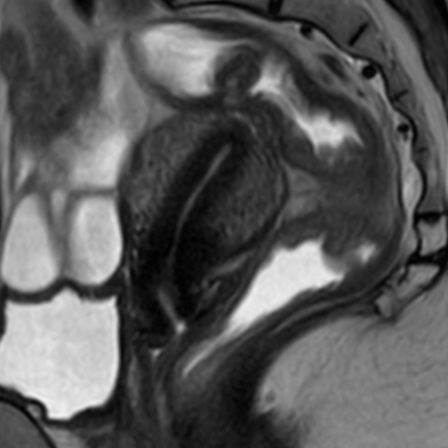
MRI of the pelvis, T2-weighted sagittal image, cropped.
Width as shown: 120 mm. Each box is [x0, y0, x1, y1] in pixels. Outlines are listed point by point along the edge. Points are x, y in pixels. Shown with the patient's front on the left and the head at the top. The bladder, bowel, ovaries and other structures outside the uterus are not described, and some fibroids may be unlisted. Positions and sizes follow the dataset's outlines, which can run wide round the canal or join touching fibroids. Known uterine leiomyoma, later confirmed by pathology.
The plane lies through the endometrial and endocervical canals.
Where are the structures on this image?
Uterus with any fibroids: box [126, 111, 286, 349].
The endometrial and endocervical canal is seen at outline 224,145 228,145 228,149 223,160 193,199 180,230 178,247 173,263 173,282 178,295 174,324 162,304 160,280 174,245 182,210 187,199 206,178.